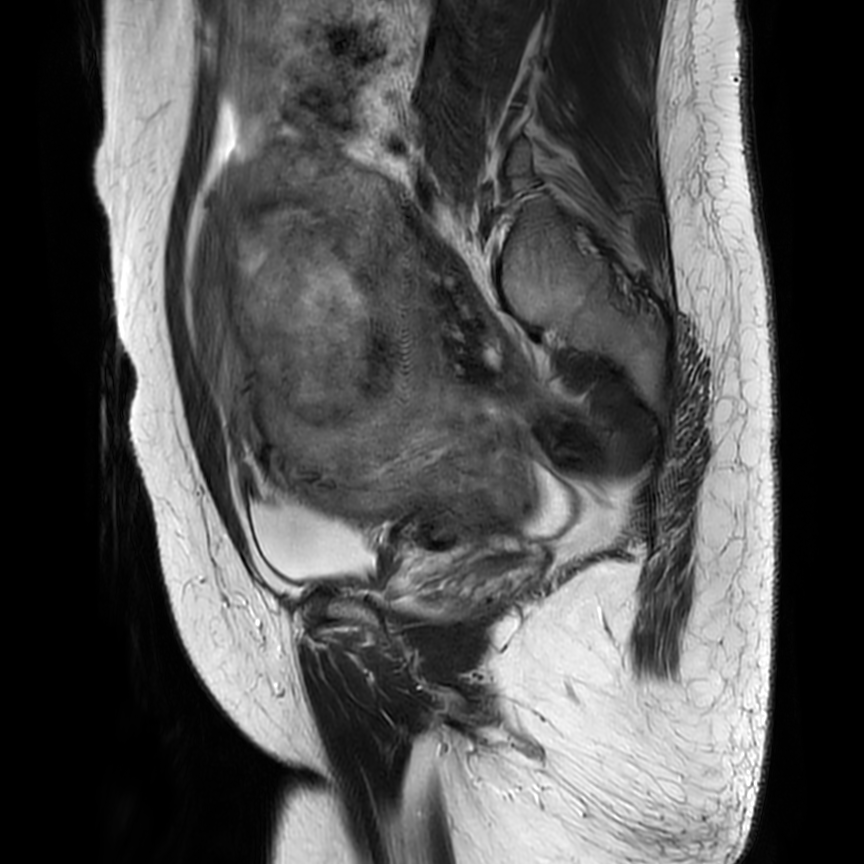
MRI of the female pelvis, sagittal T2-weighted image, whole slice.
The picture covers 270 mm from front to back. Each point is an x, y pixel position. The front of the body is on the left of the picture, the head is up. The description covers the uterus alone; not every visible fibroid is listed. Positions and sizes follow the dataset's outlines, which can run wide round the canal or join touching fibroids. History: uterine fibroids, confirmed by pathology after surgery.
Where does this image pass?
Level: through the lateral part of the uterus, away from the endometrium.
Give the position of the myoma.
(322, 328).
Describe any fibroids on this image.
An intramural myoma measures 74 x 50 mm. It is about isointense to the myometrium on T2.